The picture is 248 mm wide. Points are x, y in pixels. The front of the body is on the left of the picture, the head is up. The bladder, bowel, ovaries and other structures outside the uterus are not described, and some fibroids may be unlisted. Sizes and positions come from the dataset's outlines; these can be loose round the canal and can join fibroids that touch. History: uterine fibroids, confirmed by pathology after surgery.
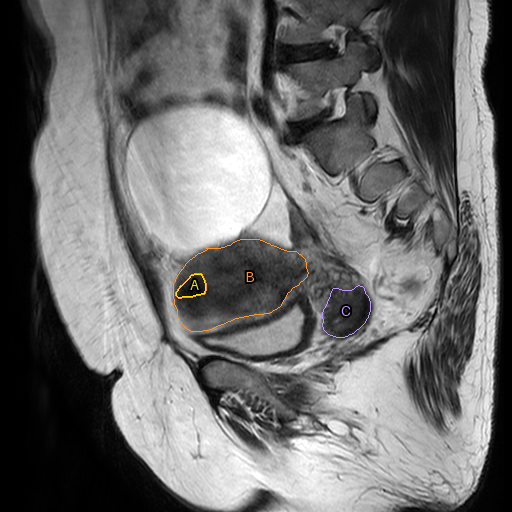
MRI of the uterus, sagittal T2-weighted image, with lettered outlines.
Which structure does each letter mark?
A: fibroid
B: myometrium
C: myometrium
The plane lies through the lateral part of the uterus, away from the endometrium. There is a 1.6 x 1.1 cm fibroid at (195, 285). It is T2 hypointense to the myometrium.